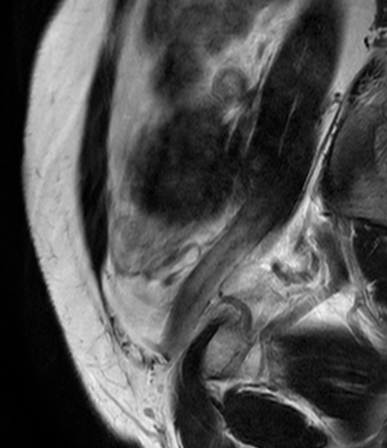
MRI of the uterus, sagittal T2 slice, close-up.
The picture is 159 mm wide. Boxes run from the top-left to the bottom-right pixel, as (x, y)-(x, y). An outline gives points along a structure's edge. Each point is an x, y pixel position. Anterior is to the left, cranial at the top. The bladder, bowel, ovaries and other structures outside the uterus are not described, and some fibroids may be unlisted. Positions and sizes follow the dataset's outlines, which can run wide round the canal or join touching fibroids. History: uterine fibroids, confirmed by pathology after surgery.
The plane lies through fibroid tissue at the edge of the uterus. There is a 52 x 41 mm fibroid. On T2 it is hypointense relative to the myometrium.
Fibroid: box (130, 111)-(240, 220).